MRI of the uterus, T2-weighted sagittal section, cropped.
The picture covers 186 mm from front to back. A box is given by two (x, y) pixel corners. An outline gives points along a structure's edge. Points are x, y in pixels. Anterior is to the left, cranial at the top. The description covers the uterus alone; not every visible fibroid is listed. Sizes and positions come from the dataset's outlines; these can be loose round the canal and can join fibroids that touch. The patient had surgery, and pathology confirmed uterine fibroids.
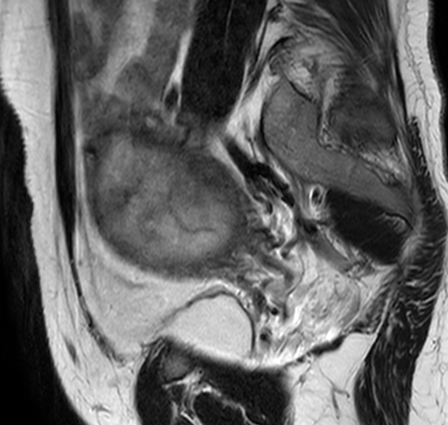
Findings: The plane lies through the lateral part of the uterus, away from the endometrium. A leiomyoma measures 6.4 x 4.4 cm. It has intermediate T2 signal.
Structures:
- Whole uterus: box (84, 126)-(264, 277)
- Leiomyoma: box (99, 137)-(235, 264)
Impression: Uterine leiomyoma, 6.4 x 4.4 cm in this plane.